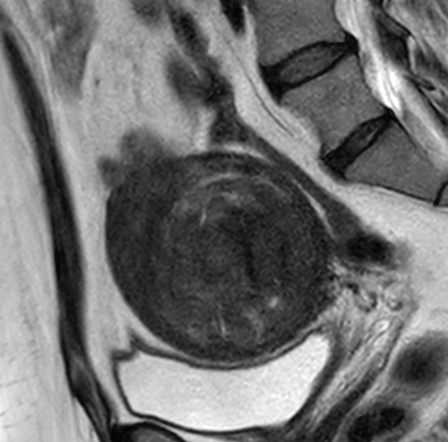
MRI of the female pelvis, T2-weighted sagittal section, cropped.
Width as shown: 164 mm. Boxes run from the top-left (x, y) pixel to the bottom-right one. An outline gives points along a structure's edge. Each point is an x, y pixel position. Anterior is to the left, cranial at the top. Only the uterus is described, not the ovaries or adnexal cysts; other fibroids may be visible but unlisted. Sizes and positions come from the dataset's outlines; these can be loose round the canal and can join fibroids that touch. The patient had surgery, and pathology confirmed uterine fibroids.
Level: through the lateral part of the uterus. There is a 64 x 61 mm fibroid. It is heterogeneous on T2, with areas of lower and higher signal.
[{"name": "uterus with any fibroids", "at": "box (106, 154) to (333, 361)"}, {"name": "fibroid", "at": "box (150, 175) to (310, 343)"}]